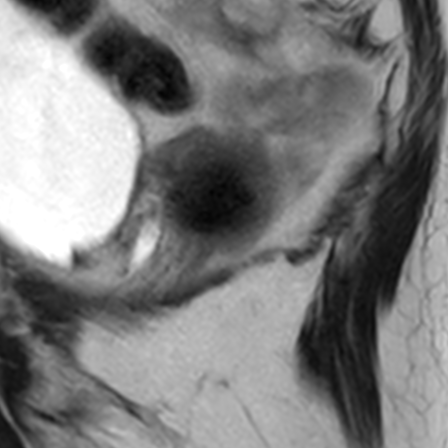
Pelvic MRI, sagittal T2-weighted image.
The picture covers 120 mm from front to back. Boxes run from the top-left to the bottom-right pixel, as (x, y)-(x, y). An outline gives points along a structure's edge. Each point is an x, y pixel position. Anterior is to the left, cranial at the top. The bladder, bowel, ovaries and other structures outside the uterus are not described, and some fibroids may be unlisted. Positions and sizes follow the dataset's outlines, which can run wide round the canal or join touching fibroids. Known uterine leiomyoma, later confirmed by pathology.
Findings: The plane lies through the lateral part of the uterus, away from the endometrium. A 2.2 x 2.0 cm intramural fibroid is seen. This slice cuts it off-center. It is hypointense to the myometrium on T2.
Structures:
- Uterus with any fibroids: box (136, 127)-(280, 256)
- Fibroid: box (175, 162)-(256, 236)
Impression: Intramural uterine fibroid, 2.2 x 2.0 cm in this plane.